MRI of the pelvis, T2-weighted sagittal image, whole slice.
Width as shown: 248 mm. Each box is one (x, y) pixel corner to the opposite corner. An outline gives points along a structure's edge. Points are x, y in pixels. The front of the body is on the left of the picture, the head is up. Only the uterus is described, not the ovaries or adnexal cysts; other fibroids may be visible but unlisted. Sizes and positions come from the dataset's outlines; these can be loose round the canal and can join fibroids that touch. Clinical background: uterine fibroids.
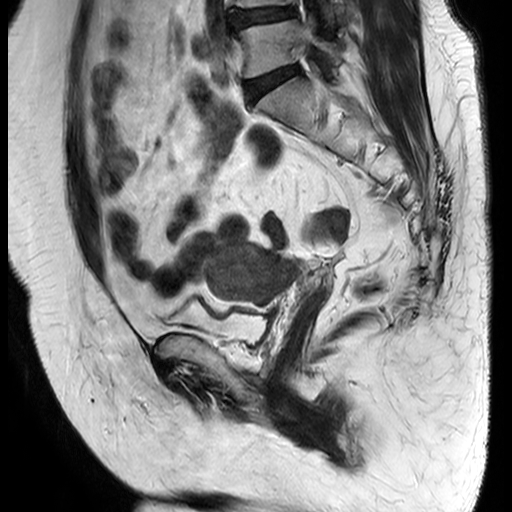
This image runs through the myometrium, at the margin of the endometrial canal.
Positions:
- Whole uterus: box (204, 241) to (300, 307)
- Endometrium: box (219, 269) to (222, 272)